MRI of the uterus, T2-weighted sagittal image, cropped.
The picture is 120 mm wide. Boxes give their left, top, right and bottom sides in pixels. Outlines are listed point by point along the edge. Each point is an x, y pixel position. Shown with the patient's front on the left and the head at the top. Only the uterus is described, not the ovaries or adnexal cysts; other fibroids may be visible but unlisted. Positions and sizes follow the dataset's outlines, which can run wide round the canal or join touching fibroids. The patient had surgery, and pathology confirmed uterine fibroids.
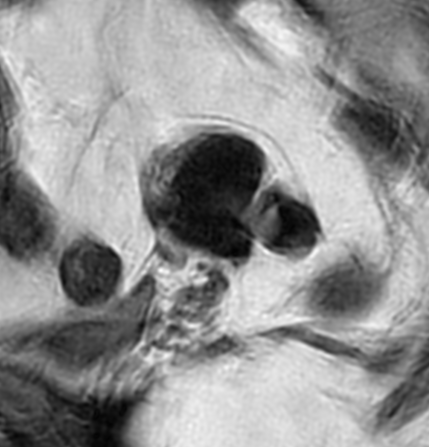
Findings: The plane lies through the lateral part of the uterus, away from the endometrium. There is a 35 x 29 mm fibroid. It is T2 hypointense to the myometrium.
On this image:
- Uterus: outline (213, 136) (232, 136) (258, 149) (259, 173) (243, 211) (246, 252) (240, 258) (205, 252) (152, 227) (141, 205) (140, 178) (160, 147)
- Fibroid: outline (213, 136) (232, 136) (258, 149) (259, 173) (243, 211) (246, 252) (240, 258) (188, 242) (170, 226) (175, 179) (194, 149)
Impression: Uterine fibroid, 35 x 29 mm in this plane.